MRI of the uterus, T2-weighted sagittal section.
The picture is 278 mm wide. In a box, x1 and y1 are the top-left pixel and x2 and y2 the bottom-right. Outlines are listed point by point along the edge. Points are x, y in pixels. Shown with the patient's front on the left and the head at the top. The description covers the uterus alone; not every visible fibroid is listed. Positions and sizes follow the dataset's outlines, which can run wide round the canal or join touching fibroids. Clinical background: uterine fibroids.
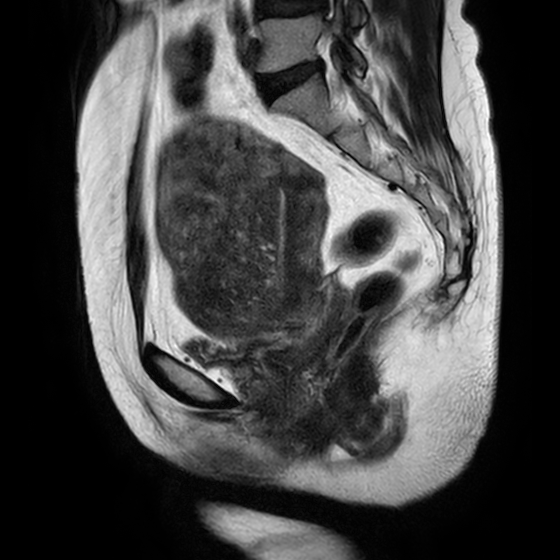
Level: through the endometrial canal. Five myomas are recorded on this image. Myoma 1: 39 x 28 mm, low in the anterior body, near the isthmus. Myoma 2: 35 x 29 mm, intramural, in the anterior uterine body, T2 isointense to the myometrium. Myoma 3: 29 x 26 mm, in the anterior body, T2 isointense to the myometrium. Myoma 4: 25 x 19 mm, intramural, T2 isointense to the myometrium. Myoma 5: 19 x 14 mm, intramural, at the fundus. Myoma 1 is larger on neighboring slices. The endometrium is about 3 mm thick on this image.
Uterus with any fibroids: box x1=157 y1=117 x2=341 y2=364.
The endometrial canal lies at box x1=278 y1=189 x2=284 y2=266.
Myoma 1 lies at box x1=188 y1=258 x2=263 y2=311.
Myoma 2 lies at box x1=159 y1=193 x2=224 y2=252.
Myoma 3 occupies box x1=223 y1=199 x2=272 y2=248.
Myoma 4 lies at box x1=168 y1=130 x2=212 y2=165.
Myoma 5 is seen at box x1=246 y1=149 x2=280 y2=176.